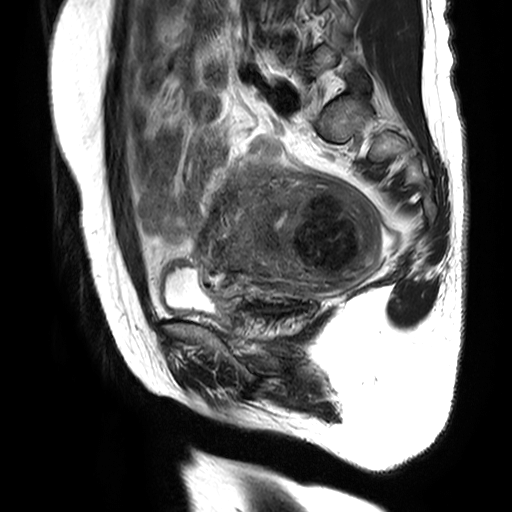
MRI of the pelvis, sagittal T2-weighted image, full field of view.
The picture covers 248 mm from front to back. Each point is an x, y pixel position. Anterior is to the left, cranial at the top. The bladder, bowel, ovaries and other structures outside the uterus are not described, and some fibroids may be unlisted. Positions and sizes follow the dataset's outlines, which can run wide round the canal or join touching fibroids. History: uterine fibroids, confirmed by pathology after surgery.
Findings: Level: through the myometrium, at the margin of the endometrial canal. There is a 38 x 32 mm intramural leiomyoma. It is T2 hypointense to the myometrium.
Positions:
- Myometrium: (244, 262)
- Endometrium: (277, 226)
- Leiomyoma: (325, 242)
Impression: Intramural uterine leiomyoma, 38 x 32 mm in this plane.